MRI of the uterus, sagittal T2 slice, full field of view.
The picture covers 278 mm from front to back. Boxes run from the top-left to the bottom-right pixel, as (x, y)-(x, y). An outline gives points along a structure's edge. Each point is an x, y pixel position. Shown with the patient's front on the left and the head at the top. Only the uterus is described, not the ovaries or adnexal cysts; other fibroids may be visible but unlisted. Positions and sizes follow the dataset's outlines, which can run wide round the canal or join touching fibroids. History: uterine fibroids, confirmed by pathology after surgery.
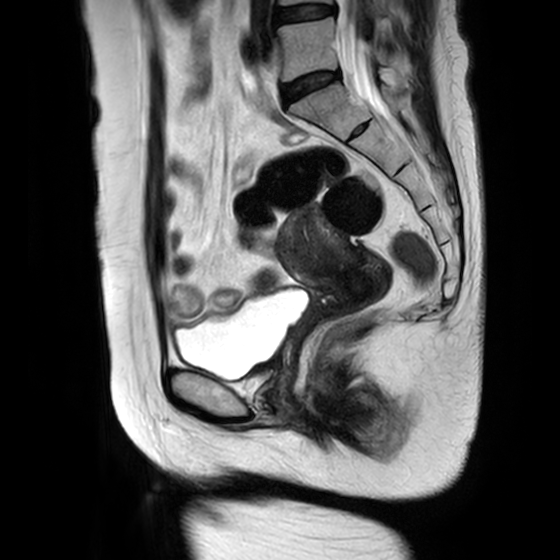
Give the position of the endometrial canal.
Box (304, 224)-(308, 240).
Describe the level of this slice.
The slice passes through the myometrium, at the margin of the endometrial canal.